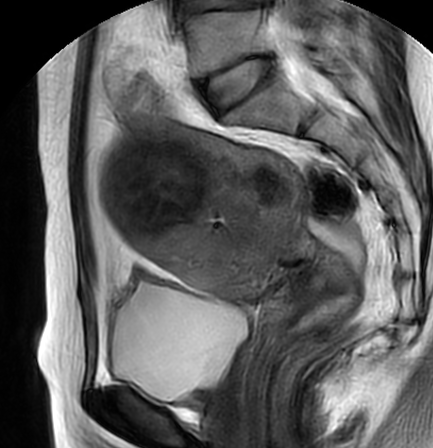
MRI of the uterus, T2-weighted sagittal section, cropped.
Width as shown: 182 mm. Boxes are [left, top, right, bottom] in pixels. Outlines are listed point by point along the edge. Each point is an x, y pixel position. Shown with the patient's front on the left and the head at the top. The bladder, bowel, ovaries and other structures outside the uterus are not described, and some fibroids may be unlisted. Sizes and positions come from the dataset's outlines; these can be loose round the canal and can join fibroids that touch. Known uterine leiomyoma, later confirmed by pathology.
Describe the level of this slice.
Level: through the myometrium, at the margin of the endometrial canal.
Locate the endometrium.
Box [209, 217, 223, 221].
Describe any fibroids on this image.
Two myomas are recorded on this image. Myoma 1 at (154, 186): 4.5 x 4.3 cm, at the fundus. Myoma 2 at (274, 191): 2.0 x 1.6 cm, intramural, in the posterior uterine body. Both are T2 hypointense to the myometrium. Myoma 1 is larger on neighboring slices.